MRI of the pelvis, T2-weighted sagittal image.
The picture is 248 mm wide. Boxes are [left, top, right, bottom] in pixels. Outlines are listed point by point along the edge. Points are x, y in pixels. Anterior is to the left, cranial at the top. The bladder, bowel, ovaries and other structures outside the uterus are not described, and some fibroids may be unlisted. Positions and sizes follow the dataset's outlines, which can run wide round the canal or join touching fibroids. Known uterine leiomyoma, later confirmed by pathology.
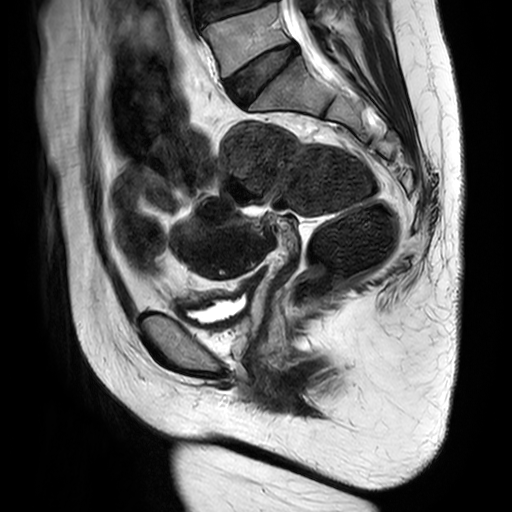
Level: through the lateral part of the uterus, away from the endometrium. A 1.8 x 1.4 cm intramural/subserosal leiomyoma is seen at (215, 211). On T2 it is hypointense relative to the myometrium.